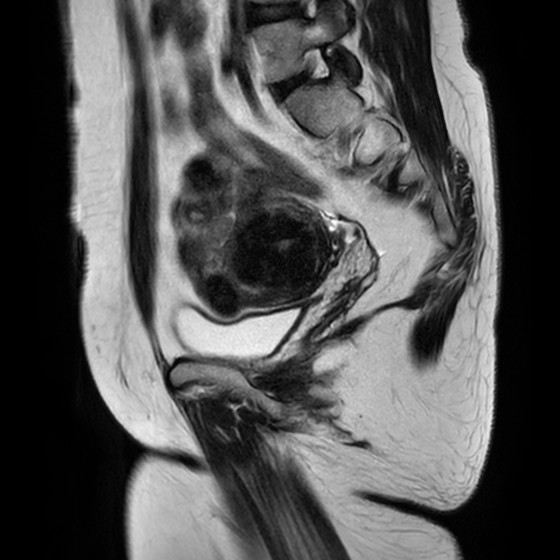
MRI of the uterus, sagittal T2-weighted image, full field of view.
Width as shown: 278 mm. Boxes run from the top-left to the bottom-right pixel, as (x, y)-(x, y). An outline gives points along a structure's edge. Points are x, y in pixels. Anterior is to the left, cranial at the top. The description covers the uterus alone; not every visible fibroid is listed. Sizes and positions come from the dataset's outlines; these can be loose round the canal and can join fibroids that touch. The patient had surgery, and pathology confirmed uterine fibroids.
Level: through the myometrium, at the margin of the endometrial canal. This slice shows at least four myomas. Myoma 1 at (277, 251): 45 x 43 mm, intramural, in the anterior body, T2 hypointense to the myometrium. Myoma 2 at (224, 302): 24 x 15 mm, intramural/subserosal, in the anterior uterine body, T2 hypointense to the myometrium. Myoma 3 at (204, 177): 20 x 16 mm, intramural/subserosal, at the posterior fundus, T2 hypointense to the myometrium. Myoma 4 at (181, 243): 13 x 5 mm, at the anterior fundus.